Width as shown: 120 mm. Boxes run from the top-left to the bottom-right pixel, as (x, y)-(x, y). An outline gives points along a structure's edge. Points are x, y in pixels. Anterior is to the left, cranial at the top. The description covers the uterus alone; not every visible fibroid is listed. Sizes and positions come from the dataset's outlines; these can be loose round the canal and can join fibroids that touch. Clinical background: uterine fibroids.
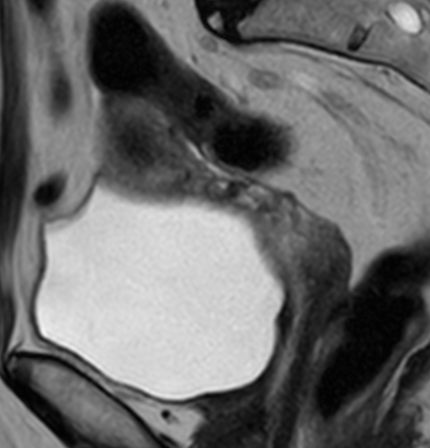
Pelvic MRI, T2-weighted sagittal image, magnified view.
The plane lies through the lateral part of the uterus, away from the endometrium. A 14 x 11 mm fibroid is seen. It is larger on neighboring slices. On T2 it is hypointense relative to the myometrium.
The whole uterus (part 1) lies at outline (112, 91) (136, 93) (166, 107) (187, 146) (233, 182) (235, 191) (225, 198) (161, 191) (105, 171) (93, 155) (93, 127) (98, 100).
The whole uterus (part 2) occupies outline (312, 225) (330, 226) (342, 244) (342, 269) (330, 289) (321, 296) (312, 294) (303, 287) (294, 257).
The fibroid is seen at outline (129, 118) (143, 121) (155, 132) (161, 143) (161, 150) (155, 157) (137, 161) (125, 155) (116, 146) (114, 130) (123, 120).